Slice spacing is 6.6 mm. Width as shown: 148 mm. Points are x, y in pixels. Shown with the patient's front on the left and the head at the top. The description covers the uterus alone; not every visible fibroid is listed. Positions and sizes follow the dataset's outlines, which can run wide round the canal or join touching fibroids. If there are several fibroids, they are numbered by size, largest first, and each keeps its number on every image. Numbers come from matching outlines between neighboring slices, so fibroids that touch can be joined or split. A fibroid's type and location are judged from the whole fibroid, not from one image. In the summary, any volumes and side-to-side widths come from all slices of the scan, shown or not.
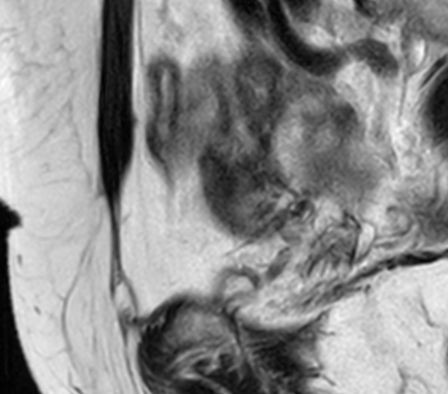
MRI of the pelvis: 6 sagittal T2-weighted images, ordered from the patient's left to right.
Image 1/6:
The slice passes through the left lateral part of the uterus.
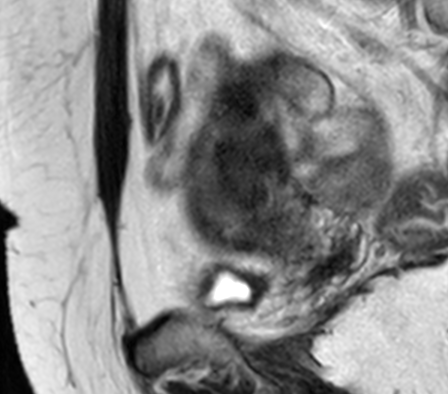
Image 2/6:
This image runs through the left lateral part of the uterus, away from the endometrium. At least one myoma is seen. Myoma 2 at (240, 104): 16 x 13 mm, intramural/subserosal, at the fundus, T2 hypointense to the myometrium.
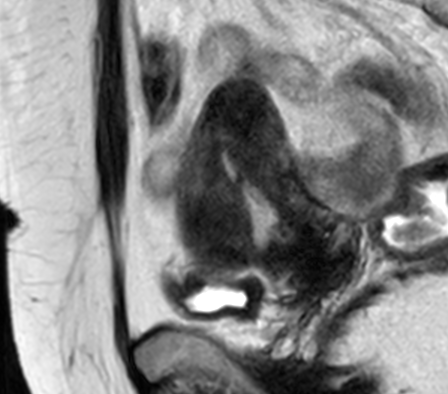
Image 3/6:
Level: through the body of the uterus and its endometrium. Two myomas are recorded on this image. Myoma 1 at (214, 223): 24 x 19 mm, intramural/subserosal, in the anterior body just above the isthmus. Myoma 2 at (235, 107): 20 x 20 mm, intramural/subserosal, in the fundus. Both are hypointense to the myometrium on T2.
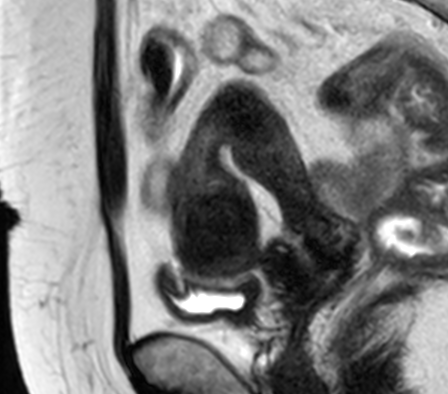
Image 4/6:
The plane lies along the endocervical canal and up the endometrial canal. Two myomas are recorded on this image. Myoma 1 at (213, 229): 30 x 27 mm, intramural/subserosal, low in the anterior body, near the isthmus. Myoma 2 at (237, 110): 17 x 17 mm, intramural/subserosal, in the fundus. Both are hypointense to the myometrium on T2.
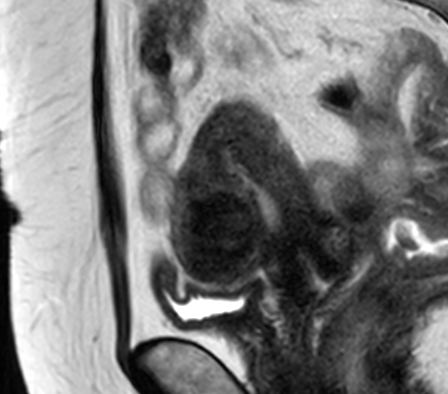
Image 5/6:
Level: through the endometrial and endocervical canals. One myoma is recorded on this image. Myoma 1 at (219, 235): 30 x 28 mm, intramural/subserosal, in the anterior body just above the isthmus, T2 hypointense to the myometrium.
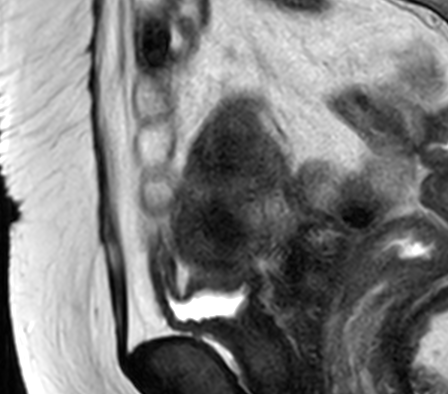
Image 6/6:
The slice passes through the right lateral part of the uterus. At least one myoma is seen. Myoma 1 at (208, 235): 25 x 21 mm, intramural/subserosal, in the anterior body just above the isthmus, T2 hypointense to the myometrium.
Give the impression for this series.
The uterus is anteverted. The uterus measures 79 x 60 mm on its largest sagittal section. There are at least two myomas. Myoma 1, the largest (image 5): 30 x 28 mm, intramural/subserosal, in the anterior body just above the isthmus, T2 hypointense to the myometrium. Myoma 2 (image 3): 20 x 20 mm, intramural/subserosal, in the fundus, T2 hypointense to the myometrium.